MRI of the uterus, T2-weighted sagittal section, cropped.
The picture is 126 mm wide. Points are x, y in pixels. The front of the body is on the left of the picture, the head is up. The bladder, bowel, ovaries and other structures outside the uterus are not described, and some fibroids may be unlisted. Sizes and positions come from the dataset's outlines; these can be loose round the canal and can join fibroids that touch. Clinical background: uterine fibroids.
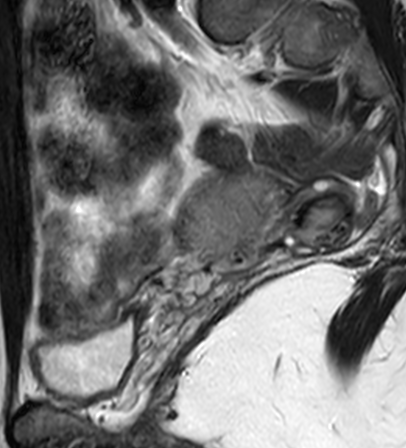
This image runs through the lateral part of the uterus.
The myometrium lies at (226, 214).